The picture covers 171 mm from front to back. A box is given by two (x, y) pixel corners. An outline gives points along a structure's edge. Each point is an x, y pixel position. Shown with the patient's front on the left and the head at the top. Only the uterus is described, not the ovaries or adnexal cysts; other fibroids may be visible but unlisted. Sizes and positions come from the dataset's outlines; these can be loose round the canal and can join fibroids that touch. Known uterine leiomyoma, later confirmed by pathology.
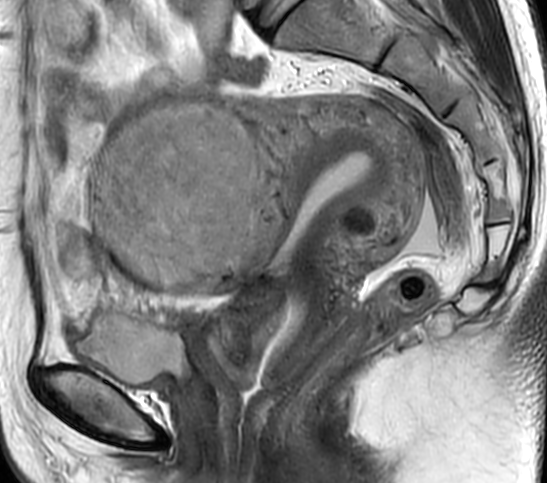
MRI of the female pelvis, sagittal T2-weighted image, magnified view.
Findings: The plane lies along the endocervical canal and up the endometrial canal. Size of the uterus in this plane: 10.6 x 9.7 cm, myomas included. This slice shows at least three myomas. Myoma 1: 5.8 x 5.6 cm, intramural/subserosal, in the anterior uterine body. Myoma 2: 1.2 x 1.1 cm, intramural, in the posterior body, T2 hypointense to the myometrium. Myoma 3: 10 x 6 mm, intramural, in the posterior uterine body. Myoma 1 bulges the serosal contour. The endometrium is about 8 mm thick on this image.
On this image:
- Uterus with any fibroids: outline (178, 93) (367, 98) (399, 119) (419, 147) (423, 200) (412, 236) (360, 284) (299, 372) (276, 388) (232, 387) (211, 352) (208, 322) (236, 288) (172, 293) (138, 282) (95, 234) (88, 180) (108, 127) (131, 104)
- Endometrial canal: outline (353, 152) (363, 152) (373, 161) (368, 174) (359, 182) (340, 190) (316, 208) (294, 244) (288, 269) (279, 275) (268, 266) (288, 238) (298, 211) (314, 185) (313, 182) (344, 156)
- Endocervical canal: outline (288, 293) (304, 306) (301, 327) (273, 363) (266, 381) (262, 385) (249, 385) (246, 374) (254, 332) (283, 307)
- Myoma 1: outline (192, 106) (215, 108) (243, 126) (257, 159) (261, 209) (241, 260) (164, 284) (136, 275) (100, 235) (90, 210) (91, 169) (131, 120)
- Myoma 2: outline (357, 205) (366, 206) (377, 218) (375, 231) (368, 237) (356, 236) (341, 226) (342, 215)
- Myoma 3: box (380, 214)-(398, 243)
Impression: Uterine myomas; the largest on this image measures 5.8 x 5.6 cm.